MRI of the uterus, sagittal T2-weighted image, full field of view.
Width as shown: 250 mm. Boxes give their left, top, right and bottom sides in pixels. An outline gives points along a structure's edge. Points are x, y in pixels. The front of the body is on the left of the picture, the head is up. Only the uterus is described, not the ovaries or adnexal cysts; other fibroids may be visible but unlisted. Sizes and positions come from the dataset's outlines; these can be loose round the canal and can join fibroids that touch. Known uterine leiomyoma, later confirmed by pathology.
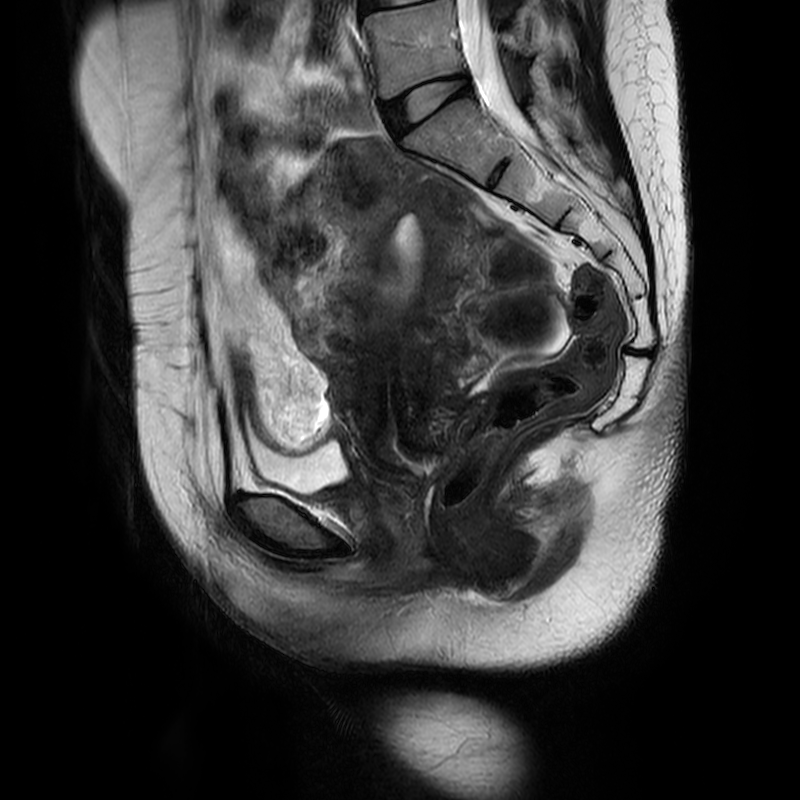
Findings: Level: along the endocervical canal and up the endometrial canal. The uterus is 116 x 93 mm on this image, leiomyomas included. Eight leiomyomas are recorded on this image. Leiomyoma 1: 34 x 16 mm, in the anterior uterine body, T2 hypointense to the myometrium. Leiomyoma 2: 22 x 18 mm, intramural, in the posterior body, T2 hypointense to the myometrium. Leiomyoma 3: 19 x 15 mm, intramural, in the anterior body, T2 hypointense to the myometrium. Leiomyoma 4: 19 x 13 mm, intramural, in the posterior uterine body, T2 hypointense to the myometrium. Leiomyoma 5: 16 x 12 mm, in the anterior fundus, T2 hypointense to the myometrium. Leiomyoma 6: 16 x 8 mm, intramural, at the posterior fundus, T2 hypointense to the myometrium. Leiomyoma 7: 11 x 10 mm, T2 hypointense to the myometrium. Leiomyoma 8: 10 x 6 mm, intramural, in the anterior body just above the isthmus.
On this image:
- Whole uterus: box left=253, top=133, right=562, bottom=498
- Endometrial canal: box left=374, top=211, right=426, bottom=313
- Endocervical canal: outline (388, 387) (392, 398) (389, 413) (397, 428) (396, 445) (411, 462) (432, 456) (446, 463) (430, 476) (416, 475) (407, 467) (385, 463) (375, 454) (371, 443) (387, 417)
- Leiomyoma 1: box left=339, top=279, right=400, bottom=382
- Leiomyoma 2: box left=485, top=292, right=550, bottom=345
- Leiomyoma 3: box left=269, top=223, right=329, bottom=269
- Leiomyoma 4: box left=491, top=242, right=550, bottom=281
- Leiomyoma 5: box left=341, top=160, right=378, bottom=207
- Leiomyoma 6: box left=428, top=179, right=460, bottom=220
- Leiomyoma 7: box left=363, top=246, right=395, bottom=275
- Leiomyoma 8: box left=327, top=334, right=352, bottom=353
Impression: Multiple uterine leiomyomas, the largest 34 x 16 mm in this plane.